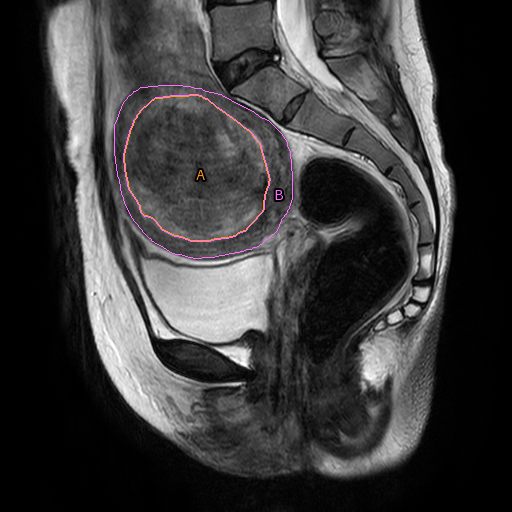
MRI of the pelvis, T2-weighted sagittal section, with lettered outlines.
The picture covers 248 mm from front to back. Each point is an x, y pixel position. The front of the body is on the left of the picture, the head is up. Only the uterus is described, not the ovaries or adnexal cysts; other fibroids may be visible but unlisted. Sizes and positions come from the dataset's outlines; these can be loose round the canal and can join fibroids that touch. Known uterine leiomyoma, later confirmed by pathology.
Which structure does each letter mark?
A: fibroid
B: myometrium
This image runs through the lateral part of the uterus, away from the endometrium. A 78 x 66 mm fibroid is seen. It is heterogeneous on T2, with areas of lower and higher signal.